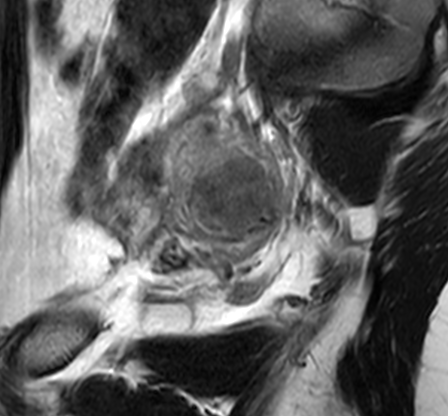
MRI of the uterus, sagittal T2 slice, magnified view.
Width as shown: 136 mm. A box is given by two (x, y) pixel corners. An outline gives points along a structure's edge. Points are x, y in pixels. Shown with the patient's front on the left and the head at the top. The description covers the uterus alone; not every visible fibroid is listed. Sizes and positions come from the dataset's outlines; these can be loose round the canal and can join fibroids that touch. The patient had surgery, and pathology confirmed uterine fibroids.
The plane lies through the lateral part of the uterus. A 2.6 x 2.2 cm intramural leiomyoma is seen at (226, 201). It is T2 hypointense to the myometrium.